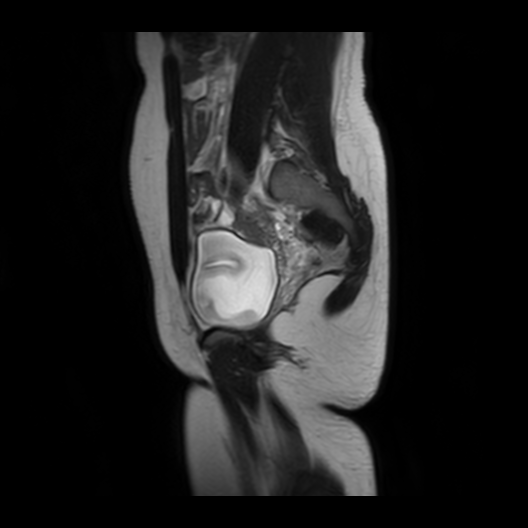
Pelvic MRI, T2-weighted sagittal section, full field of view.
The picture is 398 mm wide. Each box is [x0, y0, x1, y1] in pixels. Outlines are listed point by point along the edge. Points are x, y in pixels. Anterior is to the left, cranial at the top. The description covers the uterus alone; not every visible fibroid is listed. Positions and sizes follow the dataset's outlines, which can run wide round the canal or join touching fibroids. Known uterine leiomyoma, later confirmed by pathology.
Level: through the lateral part of the uterus, away from the endometrium.
The whole uterus lies at outline 235,222 248,222 255,224 262,230 263,237 252,237 243,234 233,225.